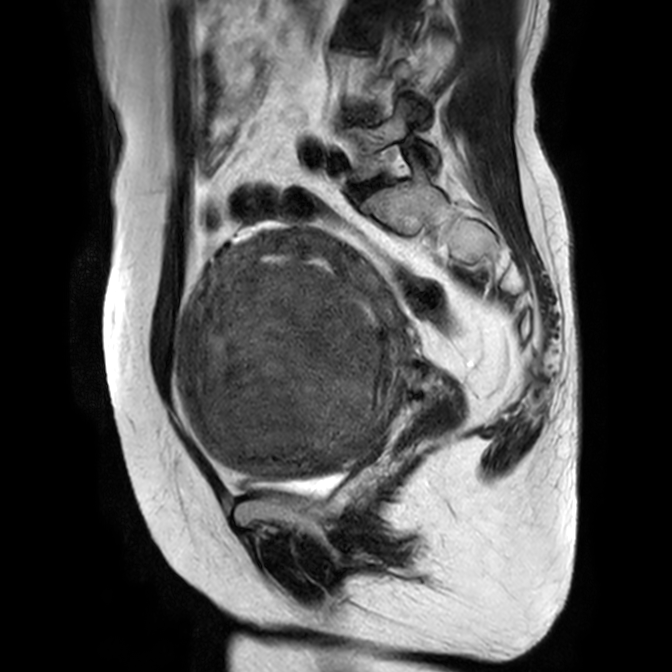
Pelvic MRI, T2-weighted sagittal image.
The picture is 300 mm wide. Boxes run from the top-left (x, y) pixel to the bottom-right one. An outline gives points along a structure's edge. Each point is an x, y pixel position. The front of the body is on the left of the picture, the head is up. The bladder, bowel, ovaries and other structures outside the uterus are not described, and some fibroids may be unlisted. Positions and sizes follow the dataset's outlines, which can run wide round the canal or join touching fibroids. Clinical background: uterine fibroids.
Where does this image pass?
Level: through the endometrial canal.
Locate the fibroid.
Box (199, 264) to (381, 457).
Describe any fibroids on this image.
There is a 93 x 90 mm submucosal fibroid. It borders the endometrium but lies partly within the myometrium. It is about isointense to the myometrium on T2.